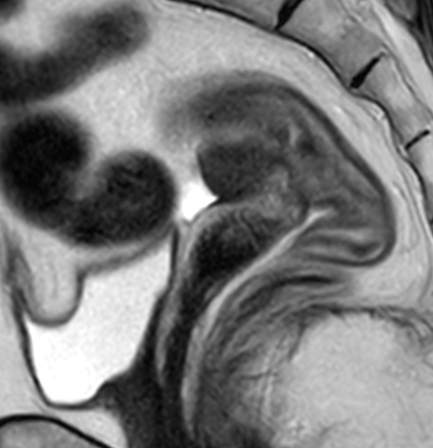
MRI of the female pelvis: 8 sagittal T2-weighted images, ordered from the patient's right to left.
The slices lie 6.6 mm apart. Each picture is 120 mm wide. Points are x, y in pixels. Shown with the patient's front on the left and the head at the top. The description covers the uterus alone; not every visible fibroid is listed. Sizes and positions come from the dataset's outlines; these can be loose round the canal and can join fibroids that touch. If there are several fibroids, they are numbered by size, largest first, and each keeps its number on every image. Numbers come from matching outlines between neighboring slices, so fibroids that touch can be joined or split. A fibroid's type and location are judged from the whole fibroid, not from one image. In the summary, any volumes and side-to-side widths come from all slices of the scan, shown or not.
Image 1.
The slice passes through the right lateral part of the uterus.
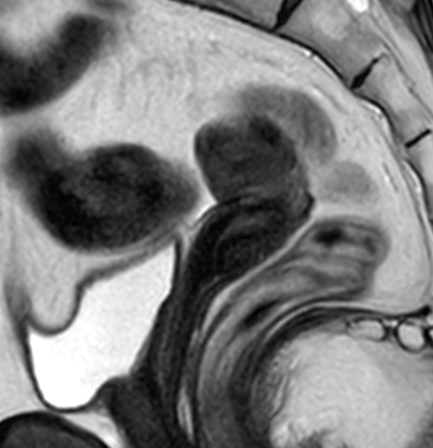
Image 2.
Level: through the cervix and its canal but beside the endometrium. One myoma is recorded on this image. Myoma 2 at (269, 133): 6 x 6 mm, intramural/subserosal, in the posterior body.
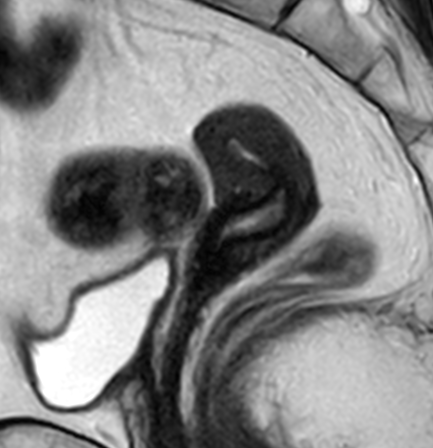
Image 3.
This image runs through the endocervical canal and the edge of the endometrial canal.
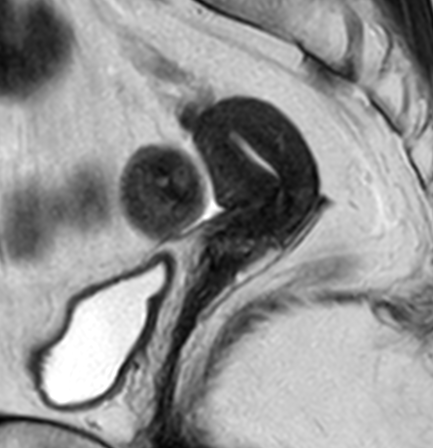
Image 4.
The plane lies through the body of the uterus and its endometrium.
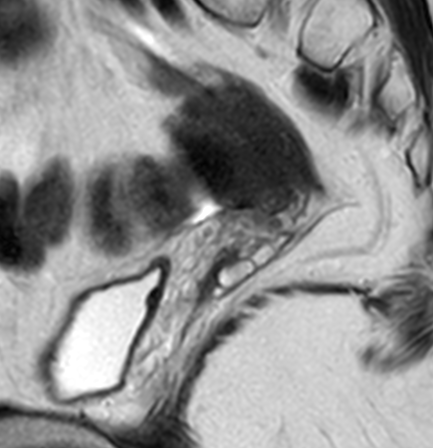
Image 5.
The slice passes through the left lateral part of the uterus, away from the endometrium. One myoma is recorded on this image. Myoma 1 at (212, 165): 20 x 10 mm, in the left lateral fundus, T2 hypointense to the myometrium.
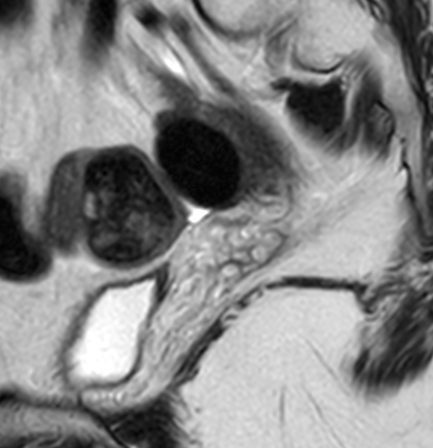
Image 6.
The slice passes through the left lateral part of the uterus. At least one myoma is seen. Myoma 1 at (201, 162): 29 x 21 mm, intramural/subserosal, in the left lateral fundus, T2 hypointense to the myometrium. Myoma 1 lies mostly within the myometrium and has a subserosal part.
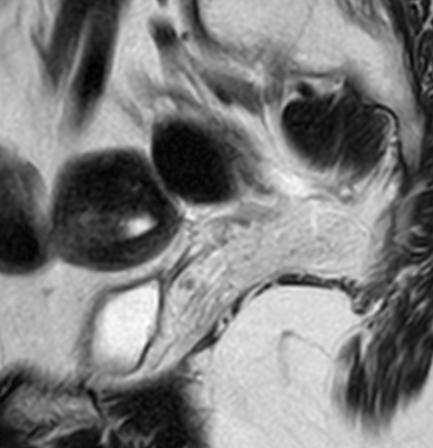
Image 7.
Level: through the left lateral part of the uterus. One myoma is recorded on this image. Myoma 1 at (190, 162): 29 x 18 mm, intramural/subserosal, at the left lateral fundus, T2 hypointense to the myometrium.
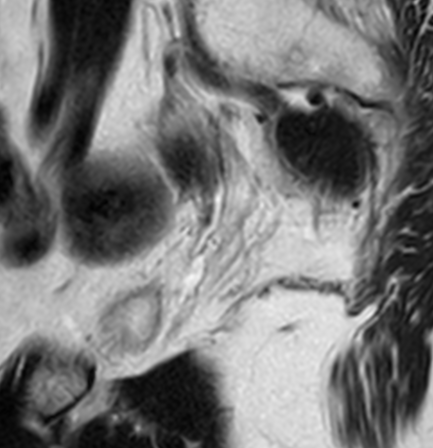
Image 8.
This image runs through a fibroid, away from the endometrium. At least one myoma is seen. Myoma 1 at (185, 165): 18 x 13 mm, intramural/subserosal, in the left lateral fundus.
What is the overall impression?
There are at least two myomas. Myoma 1, the largest (image 6): 29 x 21 x 26 mm, intramural/subserosal, at the left lateral fundus, T2 hypointense to the myometrium. Myoma 2 (image 2): 6 x 6 mm, intramural/subserosal, in the posterior body. The myomas together take up about 8 mL.